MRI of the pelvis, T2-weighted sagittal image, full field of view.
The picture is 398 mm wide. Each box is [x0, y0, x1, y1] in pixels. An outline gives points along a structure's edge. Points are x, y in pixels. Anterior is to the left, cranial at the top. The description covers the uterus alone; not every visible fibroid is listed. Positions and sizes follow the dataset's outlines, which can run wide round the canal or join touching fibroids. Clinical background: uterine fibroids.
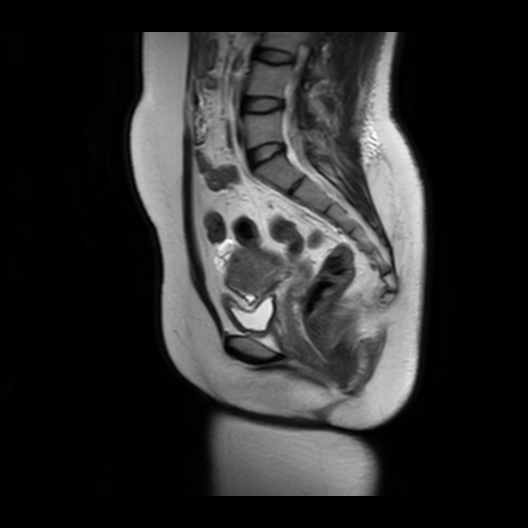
The slice passes through the lateral part of the uterus, away from the endometrium. A 5 x 4 mm intramural myoma is seen.
The uterus is seen at box [226, 247, 286, 293].
The myoma occupies box [233, 258, 238, 262].